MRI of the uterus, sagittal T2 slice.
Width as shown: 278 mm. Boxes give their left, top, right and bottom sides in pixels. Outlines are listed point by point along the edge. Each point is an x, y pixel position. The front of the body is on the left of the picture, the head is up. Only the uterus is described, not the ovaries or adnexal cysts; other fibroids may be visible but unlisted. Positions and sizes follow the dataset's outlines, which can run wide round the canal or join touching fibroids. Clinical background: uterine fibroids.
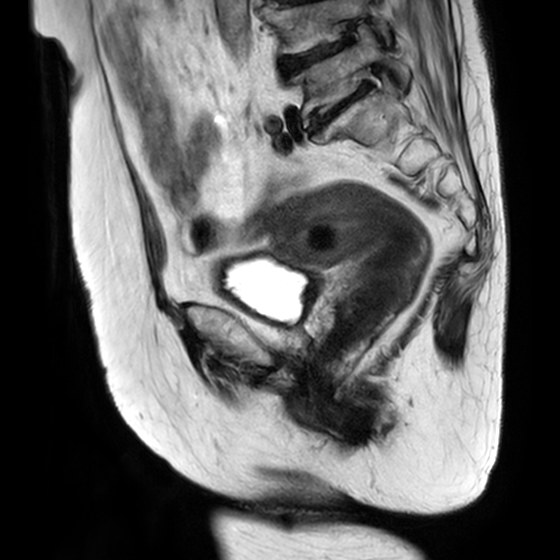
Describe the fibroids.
A 16 x 12 mm submucosal fibroid is seen at (320, 237). It borders the endometrium but lies partly within the myometrium. On T2 it is hypointense relative to the myometrium.
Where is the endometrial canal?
Outline (328, 219) (345, 219) (355, 222) (353, 224) (338, 228) (331, 228) (326, 225) (317, 224) (308, 231) (306, 236) (296, 236) (298, 233) (312, 227) (317, 222).
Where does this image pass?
The plane lies through the endometrial canal.
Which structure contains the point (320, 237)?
Fibroid.